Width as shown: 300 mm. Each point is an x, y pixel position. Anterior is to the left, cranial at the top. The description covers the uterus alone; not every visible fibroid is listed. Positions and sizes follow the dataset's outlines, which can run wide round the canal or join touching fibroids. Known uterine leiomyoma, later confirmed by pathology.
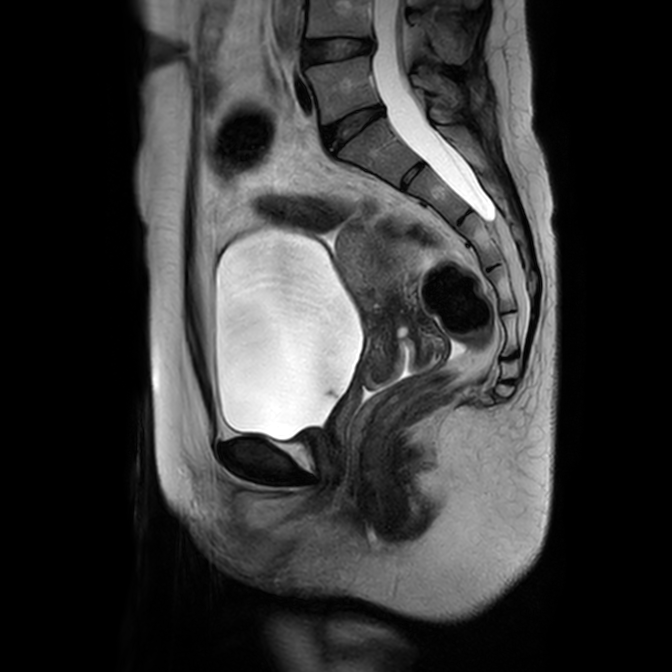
Pelvic MRI, T2-weighted sagittal image, full field of view.
This image runs through the cervix and its canal but beside the endometrium. There is a nabothian cyst of 6 mm.
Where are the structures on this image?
The myometrium lies at (385, 275).
The endocervical canal is seen at (404, 367).
The nabothian cyst is seen at (401, 333).